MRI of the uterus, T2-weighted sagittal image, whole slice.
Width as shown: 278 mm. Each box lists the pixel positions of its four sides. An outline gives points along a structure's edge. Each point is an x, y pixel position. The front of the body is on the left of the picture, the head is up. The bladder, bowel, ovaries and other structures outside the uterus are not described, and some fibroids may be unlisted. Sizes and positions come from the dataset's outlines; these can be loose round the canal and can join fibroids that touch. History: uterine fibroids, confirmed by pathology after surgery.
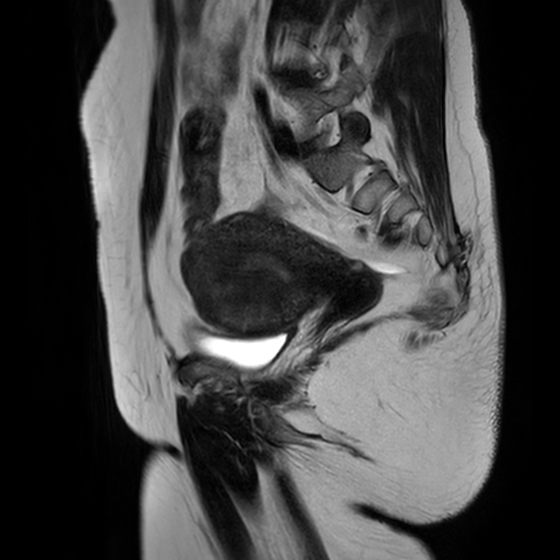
Findings: Level: through the body of the uterus and its endometrium. A 3.2 x 2.4 cm submucosal myoma is seen in the anterior uterine body. It borders the endometrium but lies partly within the myometrium. It is T2 isointense to the myometrium.
Impression: Submucosal uterine myoma, 3.2 x 2.4 cm in this plane.